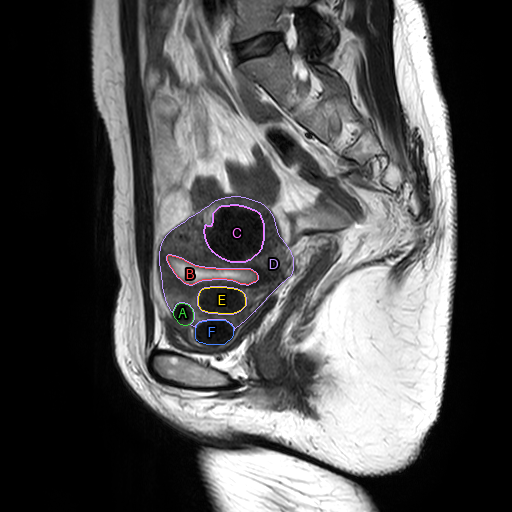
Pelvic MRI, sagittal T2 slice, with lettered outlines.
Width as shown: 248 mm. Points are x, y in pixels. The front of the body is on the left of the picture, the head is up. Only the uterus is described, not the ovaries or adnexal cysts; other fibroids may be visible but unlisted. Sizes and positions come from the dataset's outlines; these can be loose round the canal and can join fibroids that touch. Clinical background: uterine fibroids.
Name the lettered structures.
A: leiomyoma 4
B: endometrium
C: leiomyoma 1
D: myometrium
E: leiomyoma 2
F: leiomyoma 3
The plane lies through the endometrial canal. Four leiomyomas are recorded on this image. Leiomyoma 1 at (237, 233): 30 x 30 mm, low in the posterior body, near the isthmus. Leiomyoma 2 at (222, 300): 24 x 14 mm, in the anterior uterine body. Leiomyoma 3 at (211, 332): 20 x 14 mm, in the anterior body. Leiomyoma 4 at (183, 313): 12 x 10 mm, intramural/subserosal, in the anterior body. All are T2 hypointense to the myometrium.